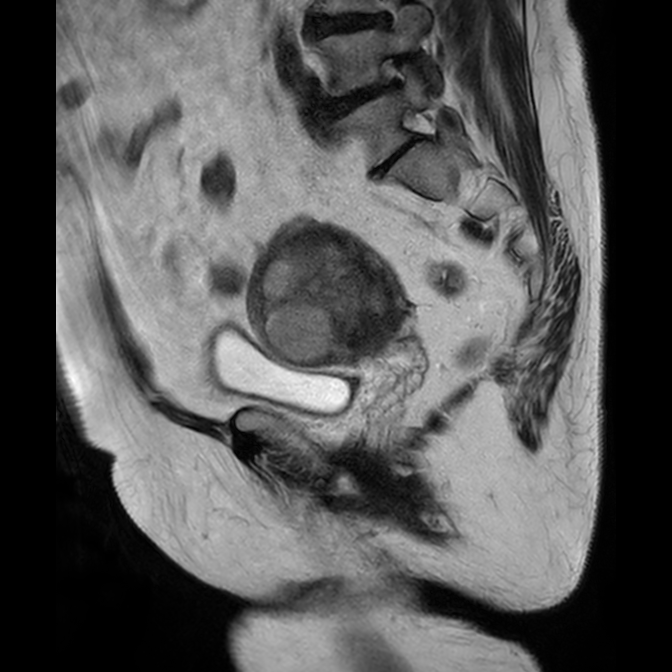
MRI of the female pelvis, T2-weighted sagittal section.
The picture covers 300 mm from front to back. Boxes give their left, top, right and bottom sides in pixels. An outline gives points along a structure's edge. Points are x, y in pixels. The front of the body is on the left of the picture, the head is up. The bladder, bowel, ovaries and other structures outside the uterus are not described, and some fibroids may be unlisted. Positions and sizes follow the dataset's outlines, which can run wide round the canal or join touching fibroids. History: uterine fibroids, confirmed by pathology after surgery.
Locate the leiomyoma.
Box left=262, top=234, right=390, bottom=360.
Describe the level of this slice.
The plane lies through the lateral part of the uterus, away from the endometrium.
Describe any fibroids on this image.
An intramural leiomyoma measures 60 x 58 mm. It reaches the serosa. It is heterogeneous on T2, with areas of lower and higher signal.